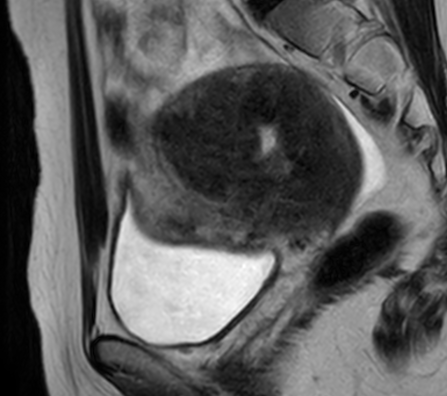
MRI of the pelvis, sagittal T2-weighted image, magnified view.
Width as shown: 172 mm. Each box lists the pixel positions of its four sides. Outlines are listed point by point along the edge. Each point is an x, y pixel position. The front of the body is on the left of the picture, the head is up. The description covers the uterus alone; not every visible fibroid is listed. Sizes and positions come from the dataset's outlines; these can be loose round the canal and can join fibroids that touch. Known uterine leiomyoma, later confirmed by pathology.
The plane lies through the lateral part of the uterus, away from the endometrium. There is a 75 x 58 mm fibroid.
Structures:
- Whole uterus: box left=137, top=65, right=360, bottom=231
- Fibroid: box left=156, top=65, right=346, bottom=202